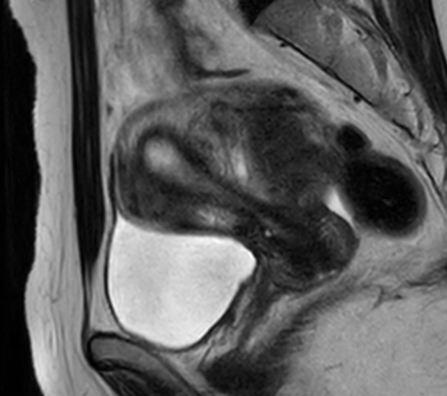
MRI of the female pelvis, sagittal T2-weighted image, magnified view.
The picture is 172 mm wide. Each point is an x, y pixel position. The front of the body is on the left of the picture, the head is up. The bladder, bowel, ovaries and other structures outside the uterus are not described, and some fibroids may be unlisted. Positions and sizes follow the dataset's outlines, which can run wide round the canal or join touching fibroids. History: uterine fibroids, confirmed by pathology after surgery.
This image runs through the endometrial canal. A 45 x 32 mm leiomyoma is seen in the posterior body just above the isthmus. This slice cuts it off-center. Endometrial thickness is about 11 mm here.